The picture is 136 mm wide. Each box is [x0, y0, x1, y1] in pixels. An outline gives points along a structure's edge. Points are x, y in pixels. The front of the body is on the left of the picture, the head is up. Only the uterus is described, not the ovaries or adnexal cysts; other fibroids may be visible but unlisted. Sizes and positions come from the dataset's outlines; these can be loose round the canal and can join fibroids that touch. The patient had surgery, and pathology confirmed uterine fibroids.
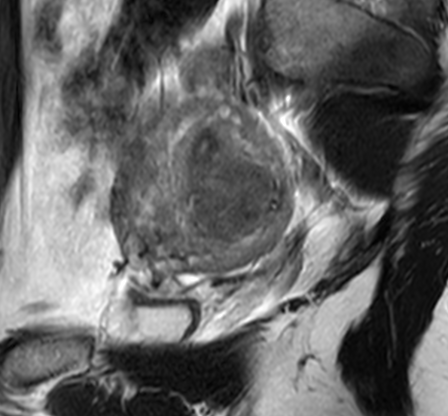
Pelvic MRI, sagittal T2 slice, cropped.
The slice passes through the edge of the endometrial canal. An intramural myoma high in the posterior body, near the fundus measures 27 x 22 mm. It is hypointense to the myometrium on T2.
The uterus with any fibroids occupies outline 198,97 225,98 271,127 289,161 290,215 279,240 253,259 158,280 137,271 121,250 112,183 131,145 170,109.
The endometrium lies at box [198, 141, 207, 154].
Myoma: outline 231,161 262,165 271,174 274,186 264,222 231,240 209,232 197,216 201,186.